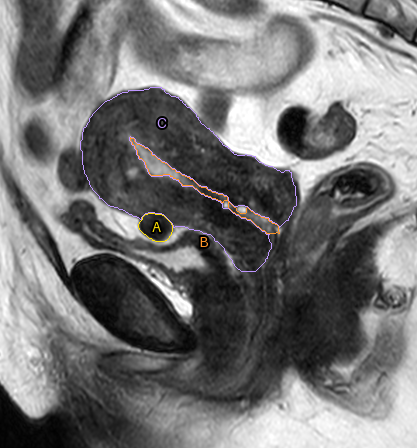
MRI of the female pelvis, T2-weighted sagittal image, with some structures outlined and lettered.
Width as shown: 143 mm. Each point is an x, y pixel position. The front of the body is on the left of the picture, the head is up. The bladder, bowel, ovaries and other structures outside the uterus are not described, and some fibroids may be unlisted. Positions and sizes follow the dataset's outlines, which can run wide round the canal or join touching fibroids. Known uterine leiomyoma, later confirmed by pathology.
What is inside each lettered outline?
A: fibroid
B: endometrial and endocervical canal
C: myometrium and cervical stroma
This image runs through the endometrial and endocervical canals. The uterus lies anteverted. In this plane the uterus measures 78 x 49 mm, fibroids included. A 12 x 10 mm intramural/subserosal fibroid is seen in the anterior body just above the isthmus at (157, 227). On T2 it is hypointense relative to the myometrium. Endometrial thickness is about 6 mm here. At least two nabothian cysts are seen, the largest 4 mm.